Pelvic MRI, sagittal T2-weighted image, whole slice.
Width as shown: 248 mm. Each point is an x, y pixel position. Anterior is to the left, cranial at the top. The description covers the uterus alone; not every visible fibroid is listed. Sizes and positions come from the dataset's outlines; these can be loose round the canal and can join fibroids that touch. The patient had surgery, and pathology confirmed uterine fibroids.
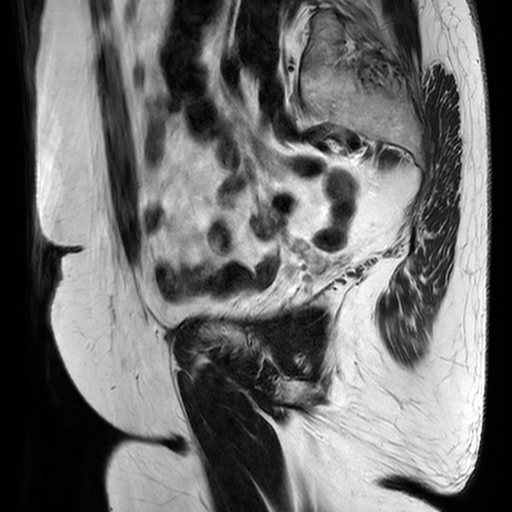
Level: through the lateral part of the uterus, away from the endometrium.
The myometrium is seen at (267, 223).